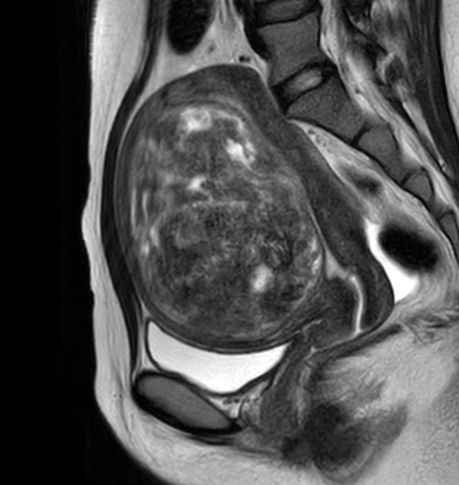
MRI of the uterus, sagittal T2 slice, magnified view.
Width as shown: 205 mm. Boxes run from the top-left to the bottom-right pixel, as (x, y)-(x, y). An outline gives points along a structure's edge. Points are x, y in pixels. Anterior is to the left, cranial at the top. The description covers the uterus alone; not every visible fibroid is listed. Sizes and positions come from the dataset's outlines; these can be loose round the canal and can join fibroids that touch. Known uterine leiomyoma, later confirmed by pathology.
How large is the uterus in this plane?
In this plane the uterus measures 14.5 x 11.3 cm, fibroids included.
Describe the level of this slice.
Level: along the endocervical canal and up the endometrial canal.
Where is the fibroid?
Box (129, 98)-(325, 339).
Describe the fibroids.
An 11.3 x 8.6 cm transmural (submucosal/subserosal) fibroid is seen in the anterior body. It is heterogeneous on T2, with areas of lower and higher signal.